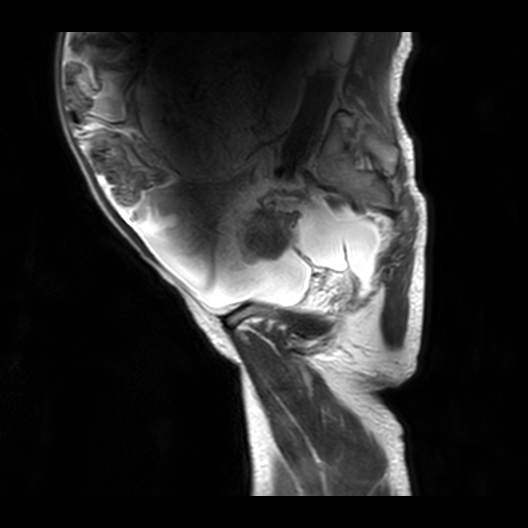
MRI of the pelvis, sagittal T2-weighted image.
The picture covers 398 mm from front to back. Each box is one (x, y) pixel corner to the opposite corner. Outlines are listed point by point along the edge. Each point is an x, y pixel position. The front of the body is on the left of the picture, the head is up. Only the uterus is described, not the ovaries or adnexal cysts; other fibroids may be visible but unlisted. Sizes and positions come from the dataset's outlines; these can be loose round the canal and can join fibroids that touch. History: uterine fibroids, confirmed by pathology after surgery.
The plane lies through fibroid tissue at the edge of the uterus. There is a 48 x 41 mm fibroid.
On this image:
- Fibroid: box (244, 208) to (298, 258)